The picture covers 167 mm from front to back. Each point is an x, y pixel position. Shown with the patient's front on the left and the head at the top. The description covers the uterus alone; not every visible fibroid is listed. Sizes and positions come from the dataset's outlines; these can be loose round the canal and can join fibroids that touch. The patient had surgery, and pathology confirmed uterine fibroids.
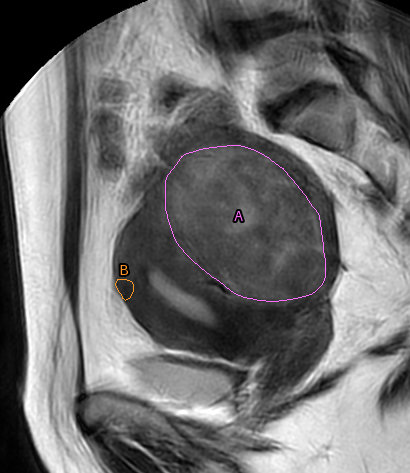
MRI of the uterus, T2-weighted sagittal section, with lettered outlines.
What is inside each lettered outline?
A: fibroid 1
B: fibroid 2
The slice passes through the body of the uterus and its endometrium. This slice shows at least two fibroids. Fibroid 1 at (239, 216): 7.8 x 5.3 cm, intramural, in the posterior uterine body, intermediate T2 signal. Fibroid 2 at (125, 287): 10 x 7 mm, intramural/subserosal, at the anterior fundus.